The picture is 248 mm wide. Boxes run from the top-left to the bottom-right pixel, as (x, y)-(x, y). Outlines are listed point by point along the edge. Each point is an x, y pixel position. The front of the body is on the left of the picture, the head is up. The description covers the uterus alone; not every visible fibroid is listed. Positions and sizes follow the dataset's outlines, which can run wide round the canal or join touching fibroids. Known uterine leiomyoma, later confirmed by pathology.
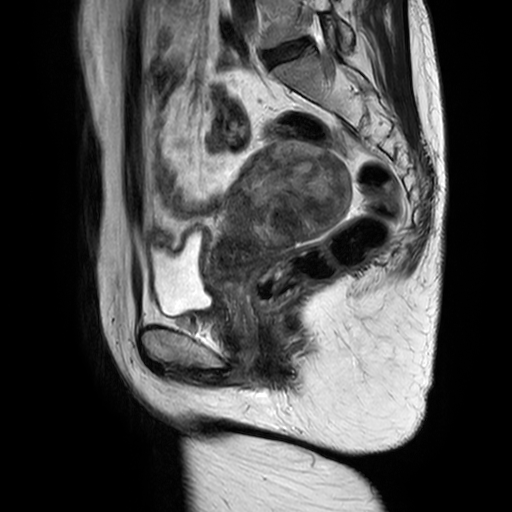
MRI of the female pelvis, sagittal T2 slice, full field of view.
Findings: The plane lies through the edge of the endometrial canal. At least four myomas are seen. Myoma 1 at (319, 209): 1.5 x 1.4 cm, intramural, high in the posterior body, near the fundus, T2 hypointense to the myometrium. Myoma 2 at (283, 221): 1.4 x 1.3 cm, in the posterior body just above the isthmus, T2 hypointense to the myometrium. Myoma 3 at (326, 161): 1.4 x 0.8 cm, intramural/subserosal, at the fundus, T2 hypointense to the myometrium. Myoma 4 at (338, 189): 8 x 6 mm, intramural, in the posterior fundus.
Impression: Multiple uterine myomas, the largest 1.5 x 1.4 cm in this plane.